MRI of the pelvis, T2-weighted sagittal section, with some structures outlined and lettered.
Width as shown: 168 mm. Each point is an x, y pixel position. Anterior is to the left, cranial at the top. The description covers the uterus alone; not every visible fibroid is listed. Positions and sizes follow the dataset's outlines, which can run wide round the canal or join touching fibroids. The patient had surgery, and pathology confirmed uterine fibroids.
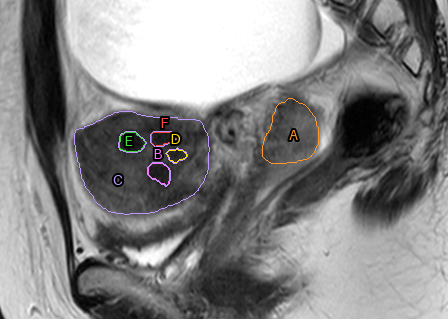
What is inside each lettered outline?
A: myometrium
B: leiomyoma 2
C: myometrium
D: leiomyoma 4
E: leiomyoma 1
F: leiomyoma 3
Level: through the lateral part of the uterus, away from the endometrium. This slice shows at least four leiomyomas. Leiomyoma 1 at (129, 141): 10 x 8 mm, intramural, T2 hypointense to the myometrium. Leiomyoma 2 at (156, 170): 10 x 8 mm, T2 hypointense to the myometrium. Leiomyoma 3 at (158, 138): 11 x 6 mm. Leiomyoma 4 at (174, 155): 8 x 6 mm, intramural.